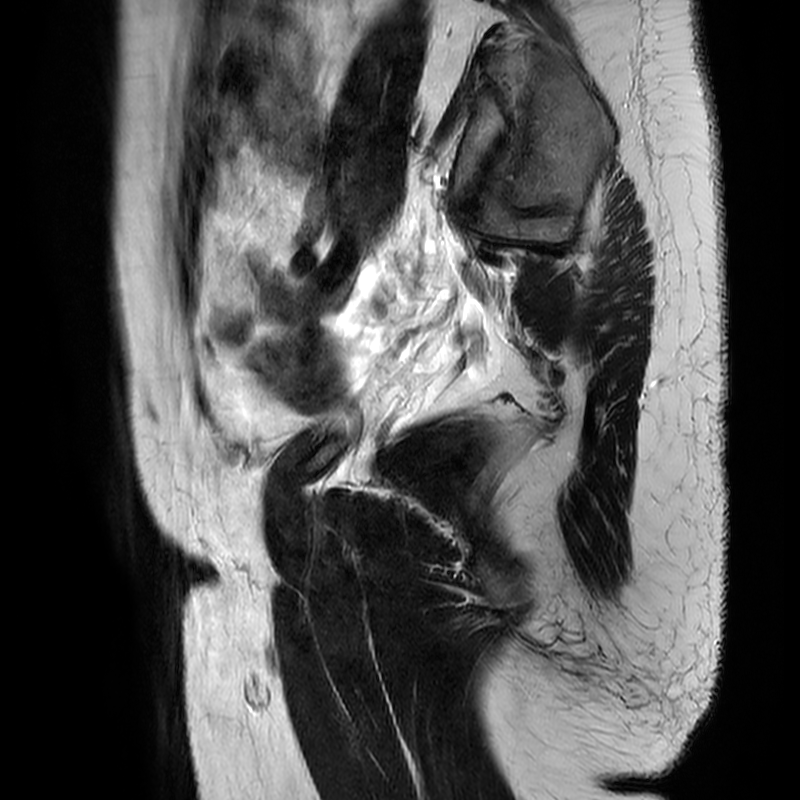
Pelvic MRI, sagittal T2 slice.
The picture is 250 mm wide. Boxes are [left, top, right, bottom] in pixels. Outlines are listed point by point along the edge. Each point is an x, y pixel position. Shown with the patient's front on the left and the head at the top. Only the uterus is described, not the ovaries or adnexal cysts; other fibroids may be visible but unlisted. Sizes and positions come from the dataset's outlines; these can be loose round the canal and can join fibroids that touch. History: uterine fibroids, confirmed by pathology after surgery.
This image runs through a fibroid, away from the endometrium. A 3.5 x 3.0 cm fibroid is seen.